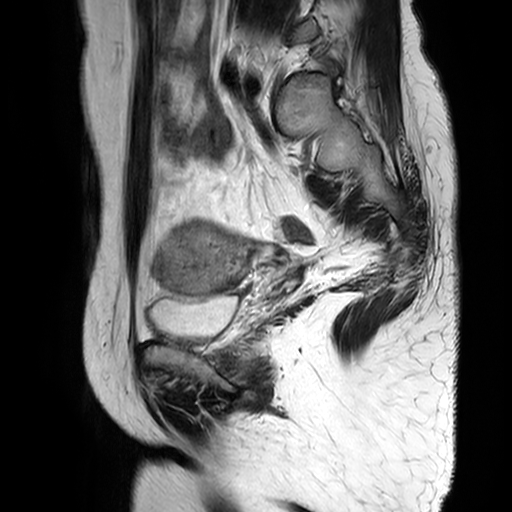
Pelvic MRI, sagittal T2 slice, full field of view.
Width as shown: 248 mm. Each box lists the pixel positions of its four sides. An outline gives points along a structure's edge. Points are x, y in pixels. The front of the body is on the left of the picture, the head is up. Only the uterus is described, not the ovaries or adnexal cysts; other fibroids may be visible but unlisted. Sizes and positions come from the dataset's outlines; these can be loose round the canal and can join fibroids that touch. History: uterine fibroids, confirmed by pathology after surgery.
The slice passes through the lateral part of the uterus, away from the endometrium.
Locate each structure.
The uterus with any fibroids is seen at outline (189, 221) (225, 224) (253, 241) (252, 265) (234, 285) (184, 294) (164, 288) (152, 277) (156, 251) (173, 229).